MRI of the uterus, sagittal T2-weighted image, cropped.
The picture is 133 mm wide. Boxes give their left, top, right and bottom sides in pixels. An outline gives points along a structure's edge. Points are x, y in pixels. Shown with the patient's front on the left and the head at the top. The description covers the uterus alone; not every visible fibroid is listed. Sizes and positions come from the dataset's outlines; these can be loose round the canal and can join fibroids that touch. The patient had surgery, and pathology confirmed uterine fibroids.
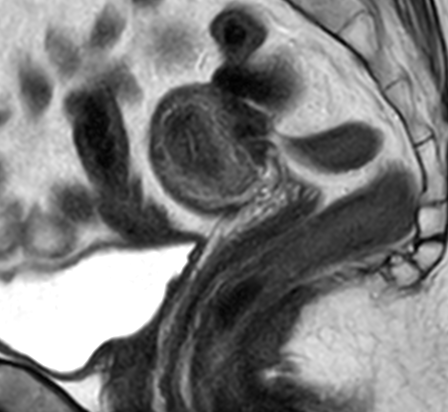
The plane lies through the edge of the endometrial canal. A 2.4 x 1.1 cm intramural/subserosal leiomyoma is seen in the posterior isthmus. On T2 it is hypointense relative to the myometrium.
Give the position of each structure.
The whole uterus occupies outline (184, 87) (224, 91) (270, 117) (271, 174) (243, 206) (218, 213) (186, 201) (151, 164) (159, 104).
The endometrial canal occupies outline (188, 131) (191, 134) (191, 139) (193, 141) (193, 149) (194, 151) (194, 156) (193, 158) (189, 148).
Leiomyoma: outline (226, 96) (233, 96) (265, 117) (265, 149) (258, 168) (235, 137) (235, 114) (224, 107).